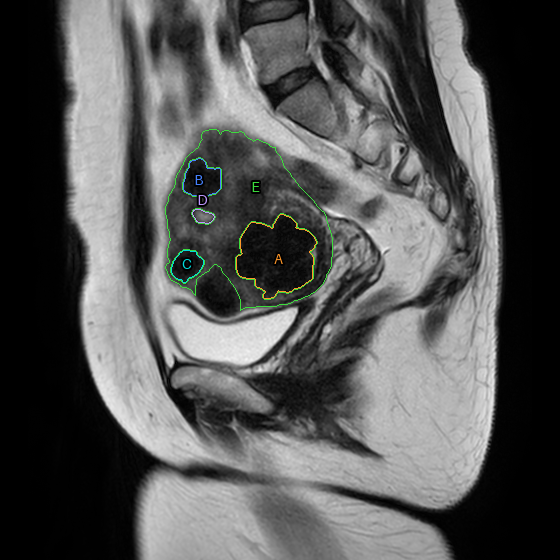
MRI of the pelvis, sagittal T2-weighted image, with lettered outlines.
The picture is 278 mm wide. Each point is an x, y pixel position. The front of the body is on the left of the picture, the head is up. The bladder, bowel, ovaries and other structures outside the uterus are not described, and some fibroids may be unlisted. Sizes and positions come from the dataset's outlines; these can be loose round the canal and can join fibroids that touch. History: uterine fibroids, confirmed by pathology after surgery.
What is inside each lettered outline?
A: leiomyoma 1
B: leiomyoma 3
C: leiomyoma 4
D: endometrial canal
E: myometrium
This image runs through the body of the uterus and its endometrium. Four leiomyomas are recorded on this image. Leiomyoma 1 at (279, 259): 43 x 40 mm, intramural, in the anterior uterine body. Leiomyoma 2 at (214, 292): 28 x 20 mm, intramural/subserosal, in the anterior body. Leiomyoma 3 at (199, 180): 21 x 20 mm, intramural, in the posterior fundus. Leiomyoma 4 at (187, 264): 17 x 16 mm, intramural, at the anterior fundus. All are hypointense to the myometrium on T2.